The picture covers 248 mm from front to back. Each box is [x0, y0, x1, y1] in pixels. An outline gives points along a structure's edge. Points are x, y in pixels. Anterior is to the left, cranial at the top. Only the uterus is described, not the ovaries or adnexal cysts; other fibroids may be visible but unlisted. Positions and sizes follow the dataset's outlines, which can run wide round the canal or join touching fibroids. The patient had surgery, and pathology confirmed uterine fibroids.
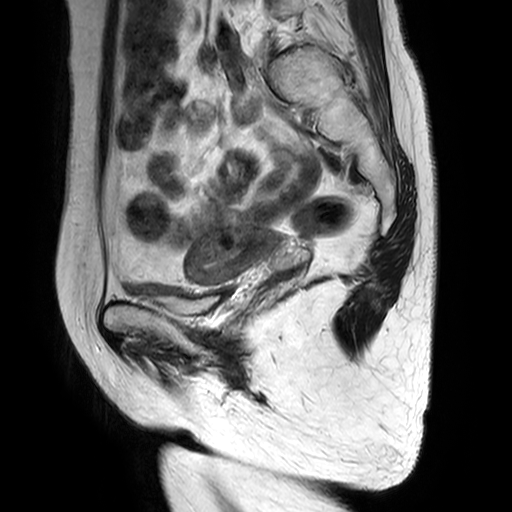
MRI of the female pelvis, T2-weighted sagittal section, full field of view.
Level: through the edge of the endometrial canal. An 8 x 8 mm intramural fibroid is seen.
Uterus with any fibroids: box [184, 223, 284, 285].
The endometrial canal occupies box [203, 263, 216, 267].
Canal at the isthmus: outline 240,250 234,256 230,257.
The fibroid is seen at box [219, 233, 233, 249].